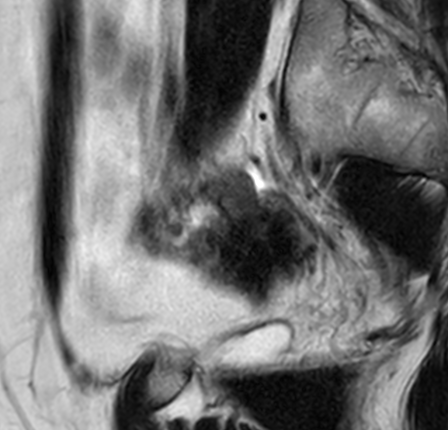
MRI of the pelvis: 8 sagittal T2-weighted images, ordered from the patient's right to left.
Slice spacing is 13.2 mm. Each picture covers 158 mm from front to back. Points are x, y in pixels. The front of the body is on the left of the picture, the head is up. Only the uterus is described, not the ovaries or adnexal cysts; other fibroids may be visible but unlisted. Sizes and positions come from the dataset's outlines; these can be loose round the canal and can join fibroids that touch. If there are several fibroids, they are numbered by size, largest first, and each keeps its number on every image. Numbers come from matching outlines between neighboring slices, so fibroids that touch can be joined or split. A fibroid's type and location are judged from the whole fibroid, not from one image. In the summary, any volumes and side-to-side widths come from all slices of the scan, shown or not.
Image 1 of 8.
The slice passes through the right lateral part of the uterus. At least one fibroid is seen. Fibroid 2 at (257, 246): 36 x 35 mm, intramural, in the anterior uterine body, T2 hypointense to the myometrium.
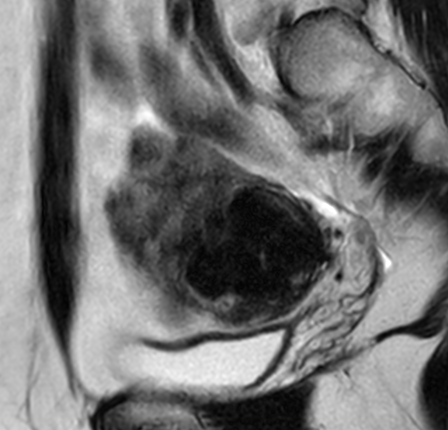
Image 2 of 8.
Level: through the right lateral part of the uterus. At least one fibroid is seen. Fibroid 2 at (249, 250): 52 x 42 mm, intramural, in the anterior body, reaching the serosa, T2 hypointense to the myometrium.
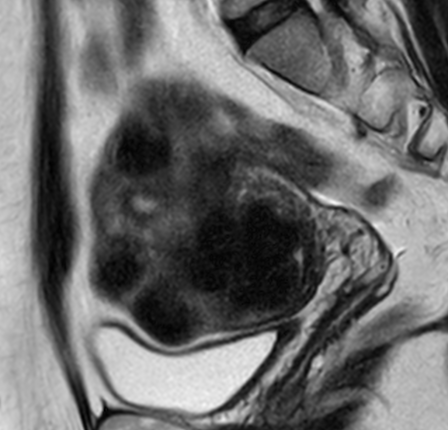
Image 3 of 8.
The slice passes through the body of the uterus and its endometrium. Four fibroids are recorded on this image. Fibroid 2 at (250, 264): 43 x 40 mm, intramural, in the anterior uterine body. Fibroid 5 at (159, 311): 28 x 20 mm, intramural/subserosal, in the anterior body. Fibroid 7 at (121, 271): 17 x 16 mm, intramural, at the anterior fundus. Fibroid 9 at (138, 153): 21 x 20 mm, intramural, in the posterior fundus. All are hypointense to the myometrium on T2.
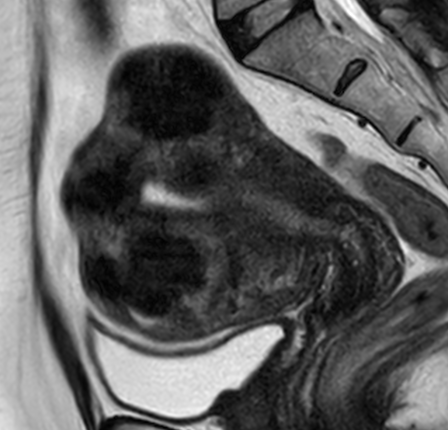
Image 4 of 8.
Level: through the body of the uterus and its endometrium. Four fibroids are recorded on this image. Fibroid 3 at (159, 267): 44 x 31 mm, intramural, in the anterior body just below the fundus. Fibroid 4 at (170, 90): 41 x 36 mm, intramural/subserosal, at the posterior fundus. Fibroid 6 at (98, 190): 30 x 21 mm, at the anterior fundus. Fibroid 10 at (194, 169): 19 x 15 mm, in the posterior body. All are T2 hypointense to the myometrium. At least two nabothian cysts are seen, the largest 2 mm.
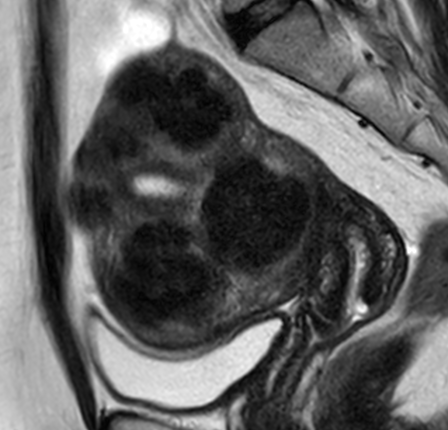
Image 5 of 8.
The slice passes along the endocervical canal and up the endometrial canal. Five fibroids are recorded on this image. Fibroid 1 at (253, 219): 40 x 39 mm. Fibroid 3 at (160, 280): 43 x 38 mm, intramural, high in the anterior body, near the fundus. Fibroid 4 at (191, 110): 41 x 31 mm, in the posterior fundus. Fibroid 6 at (87, 207): 18 x 18 mm, in the anterior fundus. Fibroid 8 at (111, 141): 24 x 16 mm, in the posterior fundus. All are hypointense to the myometrium on T2. This slice cuts fibroid 1 off-center.
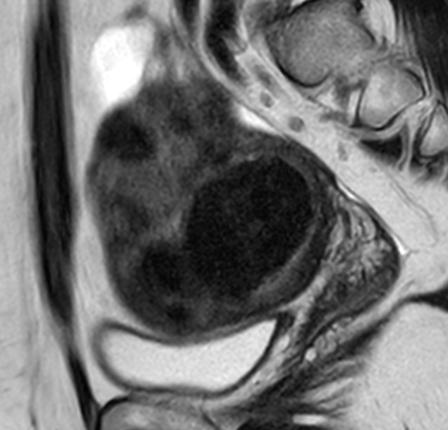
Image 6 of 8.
Level: through the left lateral part of the uterus, away from the endometrium. At least four fibroids are seen. Fibroid 1 at (247, 223): 70 x 44 mm. Fibroid 4 at (180, 121): 10 x 8 mm, at the posterior fundus. Fibroid 8 at (129, 143): 22 x 16 mm, at the posterior fundus. Fibroid 11 at (208, 156): 12 x 7 mm, intramural, in the posterior body. All are hypointense to the myometrium on T2.
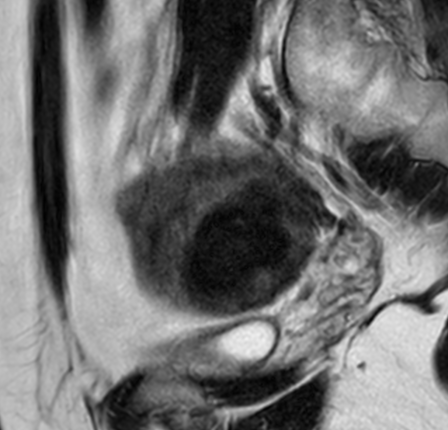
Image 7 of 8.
Level: through the left lateral part of the uterus. One fibroid is recorded on this image. Fibroid 1 at (237, 236): 49 x 33 mm, T2 hypointense to the myometrium. Fibroid 1 is larger on neighboring slices.
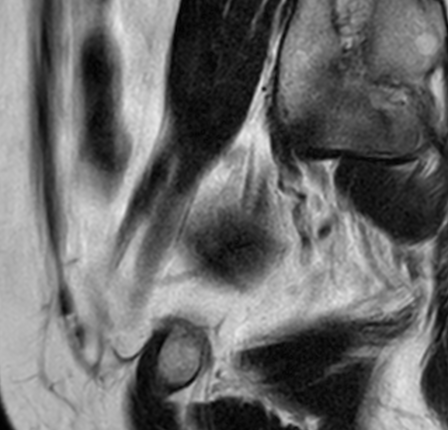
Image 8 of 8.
This image runs through the left lateral part of the uterus.
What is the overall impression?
The uterus lies anteverted. Uterine size with any fibroids: about 128 x 96 x 99 mm, 490 mL. There are at least 13 fibroids. Fibroid 1, the largest (image 6): 70 x 44 x 46 mm, T2 hypointense to the myometrium. Fibroid 2 (image 2): 52 x 42 x 40 mm, intramural, in the anterior uterine body, reaching the serosa, T2 hypointense to the myometrium. Fibroid 3 (image 5): 43 x 38 x 26 mm, intramural, high in the anterior body, near the fundus, T2 hypointense to the myometrium. The fibroids together take up about 171 mL. Nabothian cysts are present, up to 2 mm.